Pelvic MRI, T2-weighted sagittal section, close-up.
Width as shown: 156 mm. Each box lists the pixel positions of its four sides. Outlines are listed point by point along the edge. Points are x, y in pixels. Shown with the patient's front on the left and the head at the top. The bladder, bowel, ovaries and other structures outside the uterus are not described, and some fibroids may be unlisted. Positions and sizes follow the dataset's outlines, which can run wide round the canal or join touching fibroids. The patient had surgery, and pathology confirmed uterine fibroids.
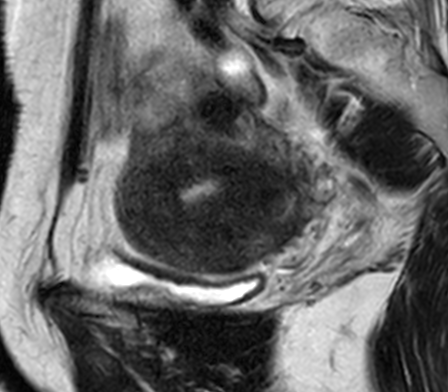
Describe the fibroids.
Two myomas are recorded on this image. Myoma 1 at (226, 109): 14 x 10 mm, intramural, in the posterior uterine body, T2 hypointense to the myometrium. Myoma 2 at (274, 200): 11 x 10 mm, intramural.
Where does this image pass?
The slice passes through the endometrial canal.
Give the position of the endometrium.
Box left=179, top=176, right=219, bottom=202.